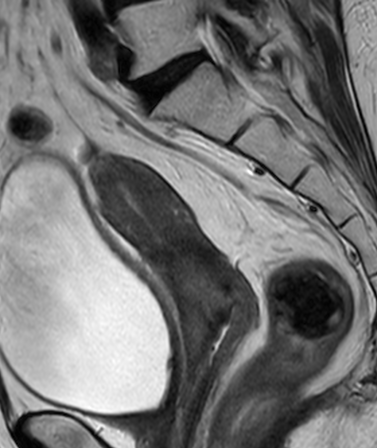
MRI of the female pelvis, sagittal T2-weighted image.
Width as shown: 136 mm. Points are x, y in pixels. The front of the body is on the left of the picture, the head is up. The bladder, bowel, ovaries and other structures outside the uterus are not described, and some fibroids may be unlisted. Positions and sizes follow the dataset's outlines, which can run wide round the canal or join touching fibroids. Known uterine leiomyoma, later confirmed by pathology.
The plane lies through the endometrial canal.
Structures:
- Myometrium: (199, 275)
- Endometrium: (121, 186)